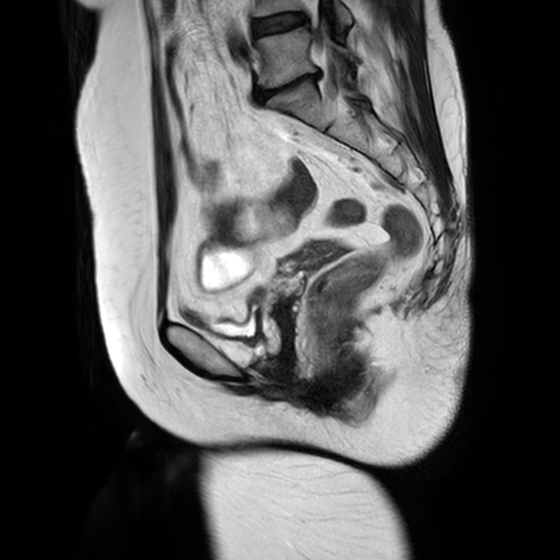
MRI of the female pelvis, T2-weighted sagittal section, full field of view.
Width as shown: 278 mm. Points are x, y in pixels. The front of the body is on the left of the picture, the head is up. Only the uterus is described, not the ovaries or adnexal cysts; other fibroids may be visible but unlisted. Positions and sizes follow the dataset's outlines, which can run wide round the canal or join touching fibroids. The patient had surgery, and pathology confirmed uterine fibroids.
The slice passes through the lateral part of the uterus, away from the endometrium.
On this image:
- Myometrium: (314, 254)